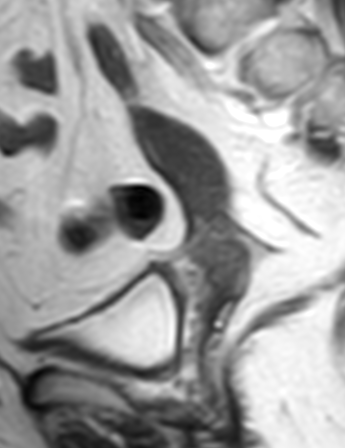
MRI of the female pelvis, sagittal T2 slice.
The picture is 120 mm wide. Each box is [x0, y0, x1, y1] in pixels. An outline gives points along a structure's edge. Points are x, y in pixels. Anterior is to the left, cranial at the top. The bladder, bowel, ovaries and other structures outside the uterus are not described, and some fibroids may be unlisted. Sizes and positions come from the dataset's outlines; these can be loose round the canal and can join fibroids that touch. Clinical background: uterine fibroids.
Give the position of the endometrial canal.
Outline 145,140 147,140 151,145 154,151 158,156 160,163 165,167 158,165 149,156 145,147.
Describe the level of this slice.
This image runs through the myometrium, at the margin of the endometrial canal.